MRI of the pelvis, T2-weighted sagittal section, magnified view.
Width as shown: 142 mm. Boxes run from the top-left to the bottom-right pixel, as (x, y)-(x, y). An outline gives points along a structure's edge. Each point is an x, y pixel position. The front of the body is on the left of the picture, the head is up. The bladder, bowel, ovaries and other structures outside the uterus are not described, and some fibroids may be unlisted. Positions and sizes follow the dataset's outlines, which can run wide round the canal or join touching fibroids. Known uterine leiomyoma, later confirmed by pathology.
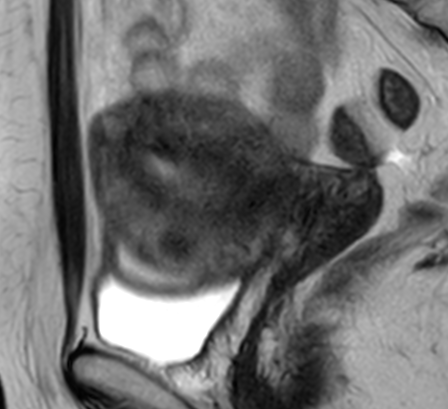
The slice passes through the body of the uterus and its endometrium. There is a 1.8 x 1.2 cm intramural fibroid in the anterior body. The distance from it to the endometrium is 10 mm. It is T2 isointense to the myometrium.
[{"name": "uterus with any fibroids", "at": "outline (165, 90) (236, 99) (295, 156) (368, 175) (374, 182) (369, 212) (303, 266) (289, 266) (272, 250) (198, 277) (151, 267) (102, 215) (88, 135) (93, 118) (110, 104)"}, {"name": "endometrium", "at": "outline (145, 151) (149, 151) (157, 159) (167, 160) (176, 167) (184, 165) (192, 168) (197, 176) (198, 192) (195, 195) (186, 195) (149, 173) (143, 160)"}, {"name": "fibroid", "at": "outline (167, 228) (187, 228) (201, 233) (208, 240) (206, 256) (193, 264) (176, 264) (165, 259) (156, 250) (154, 237)"}]